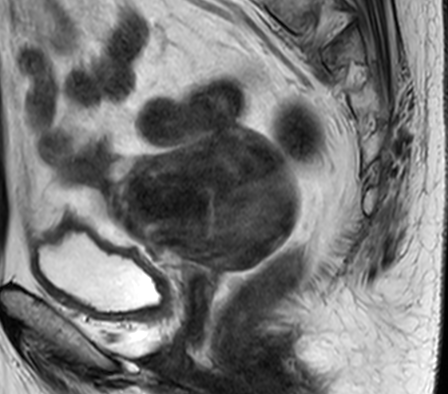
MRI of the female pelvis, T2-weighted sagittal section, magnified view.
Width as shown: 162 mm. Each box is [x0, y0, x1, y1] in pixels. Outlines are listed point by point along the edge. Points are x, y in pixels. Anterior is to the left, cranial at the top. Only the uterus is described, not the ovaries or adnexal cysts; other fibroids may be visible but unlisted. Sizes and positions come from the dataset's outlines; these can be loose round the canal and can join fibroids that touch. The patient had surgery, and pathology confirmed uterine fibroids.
This image runs through fibroid tissue at the edge of the uterus. A leiomyoma measures 70 x 52 mm.